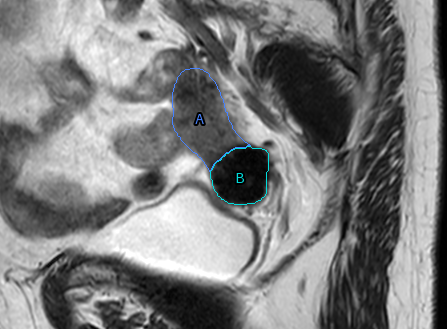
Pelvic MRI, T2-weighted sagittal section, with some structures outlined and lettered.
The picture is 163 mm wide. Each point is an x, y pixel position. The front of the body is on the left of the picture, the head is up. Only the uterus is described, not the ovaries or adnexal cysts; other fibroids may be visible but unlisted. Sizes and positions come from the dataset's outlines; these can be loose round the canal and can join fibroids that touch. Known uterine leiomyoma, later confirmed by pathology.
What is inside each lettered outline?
A: myometrium
B: myoma
Level: through the lateral part of the uterus, away from the endometrium. A subserosal myoma at (240, 177) measures 2.5 x 2.1 cm. It is T2 hypointense to the myometrium.